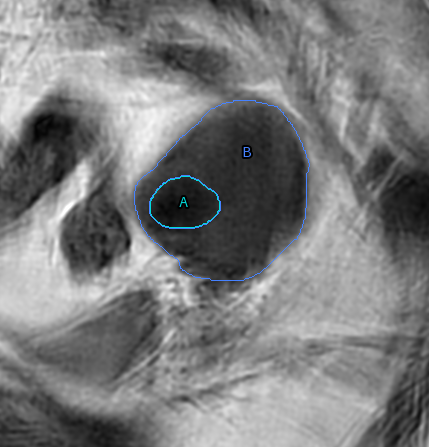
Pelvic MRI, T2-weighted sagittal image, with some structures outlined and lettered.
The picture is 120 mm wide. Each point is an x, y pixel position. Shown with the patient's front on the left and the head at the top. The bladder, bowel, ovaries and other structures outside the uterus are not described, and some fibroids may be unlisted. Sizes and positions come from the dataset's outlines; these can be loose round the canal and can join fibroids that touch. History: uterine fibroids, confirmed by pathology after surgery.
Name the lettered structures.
A: fibroid
B: myometrium
The plane lies through the lateral part of the uterus, away from the endometrium. A 20 x 15 mm intramural fibroid is seen at (182, 203). It is T2 hypointense to the myometrium.